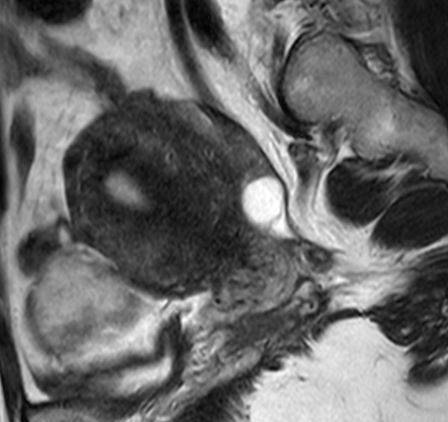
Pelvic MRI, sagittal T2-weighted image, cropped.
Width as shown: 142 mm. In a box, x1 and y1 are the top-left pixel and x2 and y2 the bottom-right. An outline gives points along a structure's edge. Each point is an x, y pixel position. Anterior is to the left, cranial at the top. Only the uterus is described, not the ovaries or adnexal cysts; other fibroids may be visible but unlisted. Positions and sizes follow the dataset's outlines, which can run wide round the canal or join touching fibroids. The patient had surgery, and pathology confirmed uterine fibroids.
The plane lies through the endometrial canal. This slice shows at least two leiomyomas. Leiomyoma 1: 2.0 x 1.4 cm, intramural, in the anterior body. Leiomyoma 2: 8 x 6 mm, intramural/subserosal, in the fundus. Leiomyoma 1 lies 9 mm from the endometrium.
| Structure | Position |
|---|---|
| uterus | outline 118,110 159,115 219,155 238,212 262,234 239,273 185,294 153,291 127,279 74,228 63,158 95,123 |
| endometrial canal | outline 115,170 126,170 147,195 156,212 130,208 112,198 104,189 104,179 |
| leiomyoma 1 | outline 155,239 169,239 182,247 185,270 176,280 163,282 141,276 127,262 127,248 136,242 |
| leiomyoma 2 | box x1=63 y1=155 x2=80 y2=175 |